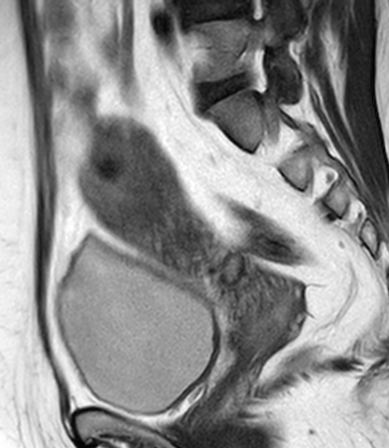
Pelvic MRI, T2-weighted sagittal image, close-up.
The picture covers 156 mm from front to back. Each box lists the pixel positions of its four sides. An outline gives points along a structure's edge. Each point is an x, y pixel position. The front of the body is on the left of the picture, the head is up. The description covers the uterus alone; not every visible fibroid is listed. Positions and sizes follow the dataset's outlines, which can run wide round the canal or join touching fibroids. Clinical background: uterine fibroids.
This image runs through the lateral part of the uterus, away from the endometrium. A 1.0 x 0.8 cm intramural myoma is seen at (108, 168). It is T2 hypointense to the myometrium.